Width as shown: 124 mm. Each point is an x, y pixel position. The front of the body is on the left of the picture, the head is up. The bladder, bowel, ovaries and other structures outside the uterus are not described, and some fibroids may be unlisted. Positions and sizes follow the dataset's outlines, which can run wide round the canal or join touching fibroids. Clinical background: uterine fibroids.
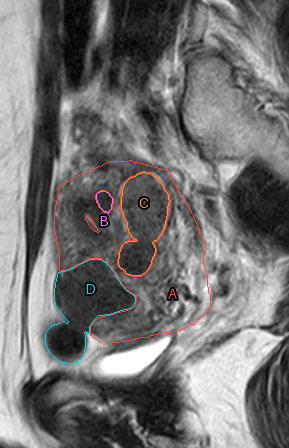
MRI of the pelvis, sagittal T2 slice, with some structures outlined and lettered.
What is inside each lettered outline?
A: myometrium
B: leiomyoma 3
C: leiomyoma 2
D: leiomyoma 1
The slice passes through the myometrium, at the margin of the endometrial canal. This slice shows at least three leiomyomas. Leiomyoma 1 at (92, 288): 4.8 x 3.6 cm, T2 hypointense to the myometrium. Leiomyoma 2 at (144, 203): 4.5 x 2.1 cm, intramural, reaching the serosa, T2 hypointense to the myometrium. Leiomyoma 3 at (105, 201): 10 x 7 mm.